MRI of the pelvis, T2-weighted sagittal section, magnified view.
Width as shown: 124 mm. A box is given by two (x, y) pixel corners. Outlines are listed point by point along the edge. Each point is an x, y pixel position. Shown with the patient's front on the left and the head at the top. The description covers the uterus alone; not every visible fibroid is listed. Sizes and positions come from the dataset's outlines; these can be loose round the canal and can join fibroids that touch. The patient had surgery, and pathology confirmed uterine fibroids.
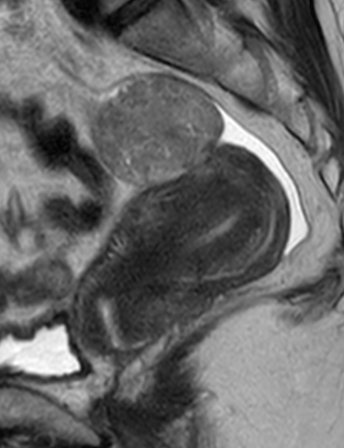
The plane lies along the endocervical canal and up the endometrial canal. The uterus lies retroverted. A 48 x 40 mm subserosal myoma is seen off the anterior fundus. It has intermediate T2 signal. The endometrium is about 3 mm thick on this image.